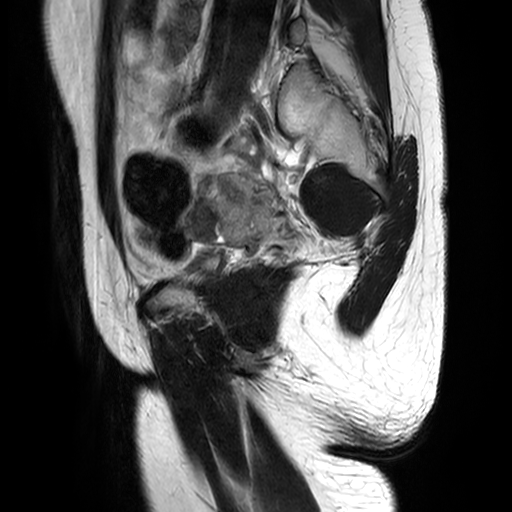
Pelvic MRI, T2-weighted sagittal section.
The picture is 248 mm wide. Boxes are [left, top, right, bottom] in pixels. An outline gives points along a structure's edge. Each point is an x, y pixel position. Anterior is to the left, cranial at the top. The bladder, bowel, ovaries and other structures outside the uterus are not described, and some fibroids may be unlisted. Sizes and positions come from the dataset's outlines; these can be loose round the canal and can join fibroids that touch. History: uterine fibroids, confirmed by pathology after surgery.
Level: through the lateral part of the uterus. There is a 22 x 17 mm subserosal fibroid. On T2 it is hypointense relative to the myometrium.
Uterus with any fibroids: box [186, 172, 300, 256].
The fibroid lies at box [186, 199, 217, 240].